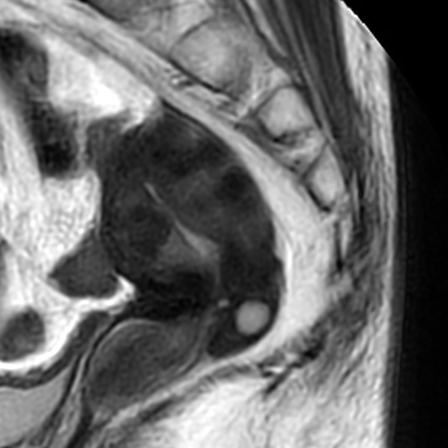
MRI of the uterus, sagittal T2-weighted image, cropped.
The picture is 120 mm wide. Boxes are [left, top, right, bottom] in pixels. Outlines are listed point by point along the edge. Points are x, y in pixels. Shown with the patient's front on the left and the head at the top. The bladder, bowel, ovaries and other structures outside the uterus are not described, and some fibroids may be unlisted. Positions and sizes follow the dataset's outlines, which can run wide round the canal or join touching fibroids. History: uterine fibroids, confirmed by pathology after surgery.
The slice passes through the endometrial and endocervical canals. This slice shows at least three fibroids. Fibroid 1 at (197, 195): 1.9 x 1.1 cm, T2 isointense to the myometrium. Fibroid 2 at (145, 227): 1.5 x 1.2 cm, T2 isointense to the myometrium. Fibroid 3 at (210, 152): 1.7 x 0.9 cm, intramural, reaching the serosa. At least two nabothian cysts are seen, the largest 1.0 cm.